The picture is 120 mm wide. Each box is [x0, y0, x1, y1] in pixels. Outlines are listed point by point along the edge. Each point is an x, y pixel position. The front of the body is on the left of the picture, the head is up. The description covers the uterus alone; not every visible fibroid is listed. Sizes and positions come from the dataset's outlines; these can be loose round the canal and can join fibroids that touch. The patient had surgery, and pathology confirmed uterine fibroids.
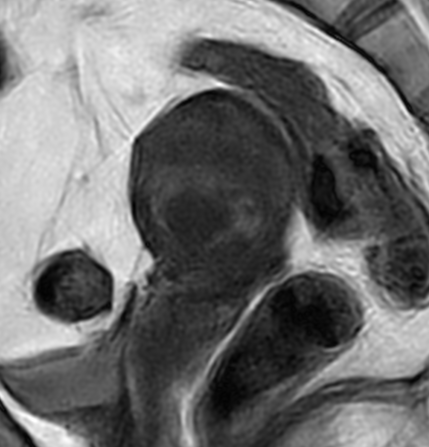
MRI of the uterus, T2-weighted sagittal image, magnified view.
The slice passes through the lateral part of the uterus, away from the endometrium. There is a 19 x 15 mm intramural fibroid. It is T2 hypointense to the myometrium.
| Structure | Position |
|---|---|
| whole uterus | box [128, 90, 294, 360] |
| fibroid | box [169, 191, 233, 243] |